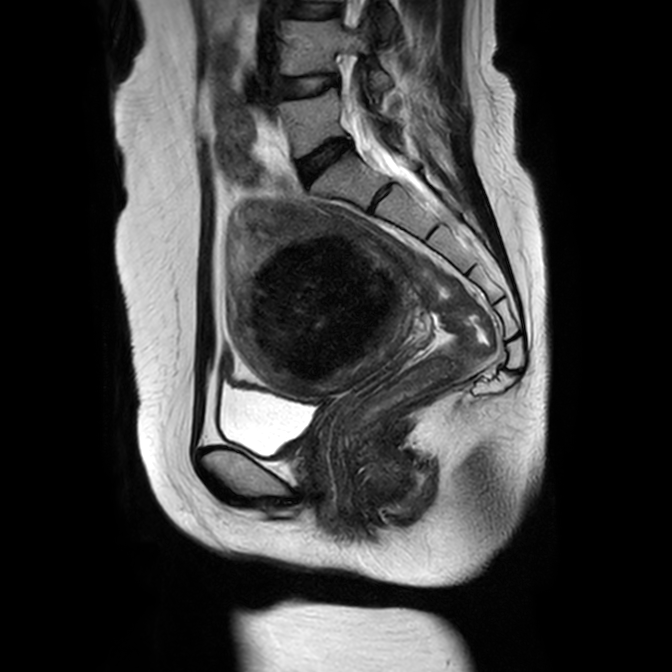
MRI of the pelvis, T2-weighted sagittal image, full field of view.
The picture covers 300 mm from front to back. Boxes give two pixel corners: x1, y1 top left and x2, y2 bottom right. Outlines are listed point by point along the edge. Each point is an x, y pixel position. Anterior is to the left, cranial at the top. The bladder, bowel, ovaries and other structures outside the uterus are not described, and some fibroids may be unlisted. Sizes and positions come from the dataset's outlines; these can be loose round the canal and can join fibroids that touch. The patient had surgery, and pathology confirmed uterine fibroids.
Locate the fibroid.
Box x1=248 y1=233 x2=405 y2=382.
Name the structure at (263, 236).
Endometrial canal.
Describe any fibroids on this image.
A 71 x 66 mm fibroid is seen. On T2 it is hypointense relative to the myometrium.
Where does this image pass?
The plane lies through the edge of the endometrial canal.